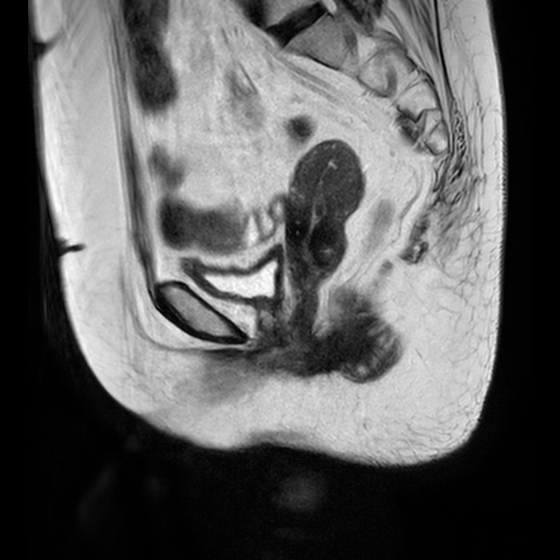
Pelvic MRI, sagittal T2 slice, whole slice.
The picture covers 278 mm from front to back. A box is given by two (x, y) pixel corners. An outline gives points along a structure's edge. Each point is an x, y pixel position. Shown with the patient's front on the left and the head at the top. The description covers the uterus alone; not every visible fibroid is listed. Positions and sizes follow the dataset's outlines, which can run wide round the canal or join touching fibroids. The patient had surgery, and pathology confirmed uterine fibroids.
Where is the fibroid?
Box (315, 201)-(322, 215).
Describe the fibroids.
A submucosal fibroid at (319, 205) measures 8 x 4 mm.
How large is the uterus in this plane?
In this plane the uterus measures 71 x 38 mm, fibroids included.
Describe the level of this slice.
The plane lies along the endocervical canal and up the endometrial canal.